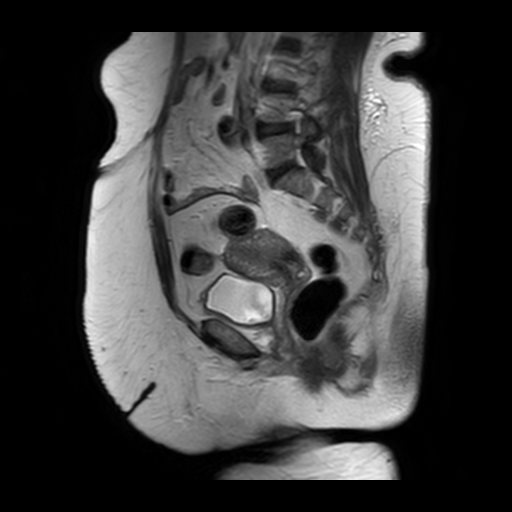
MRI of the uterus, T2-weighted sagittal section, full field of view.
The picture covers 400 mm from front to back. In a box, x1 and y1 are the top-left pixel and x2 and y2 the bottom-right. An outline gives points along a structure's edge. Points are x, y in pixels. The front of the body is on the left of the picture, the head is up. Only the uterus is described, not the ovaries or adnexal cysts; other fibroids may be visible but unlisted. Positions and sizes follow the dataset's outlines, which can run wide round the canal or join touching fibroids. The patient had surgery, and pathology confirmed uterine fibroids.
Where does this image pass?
The slice passes along the endocervical canal and up the endometrial canal.
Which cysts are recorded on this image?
An 8 mm nabothian cyst is seen.
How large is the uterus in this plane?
The uterus is 6.9 x 4.3 cm on this image.
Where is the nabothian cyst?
Box x1=297 y1=272 x2=304 y2=278.